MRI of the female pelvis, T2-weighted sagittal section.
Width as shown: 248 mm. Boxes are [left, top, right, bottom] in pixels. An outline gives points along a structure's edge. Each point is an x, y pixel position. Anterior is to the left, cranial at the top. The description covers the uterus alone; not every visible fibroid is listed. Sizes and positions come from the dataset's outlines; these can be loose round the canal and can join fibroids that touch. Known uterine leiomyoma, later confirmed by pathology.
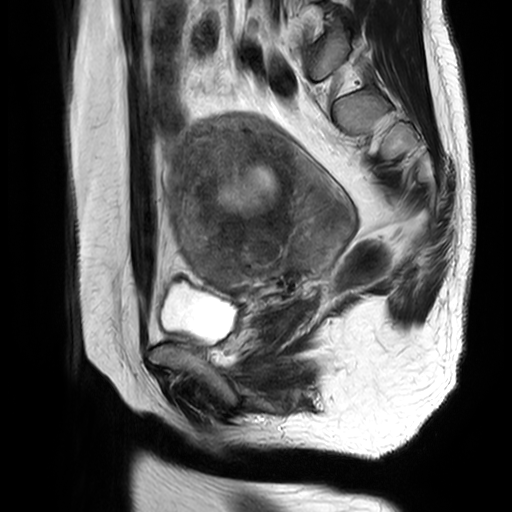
The plane lies through the body of the uterus and its endometrium. Two myomas are recorded on this image. Myoma 1: 1.7 x 1.5 cm, T2 isointense to the myometrium. Myoma 2: 1.6 x 1.3 cm. Myoma 1 is larger on neighboring slices. The endometrium is about 13 mm thick on this image.
Uterus: box [167, 111, 359, 304].
The endometrial canal is seen at box [219, 166, 278, 219].
Myoma 1 occupies box [321, 201, 349, 234].
Myoma 2 is seen at box [249, 237, 280, 263].